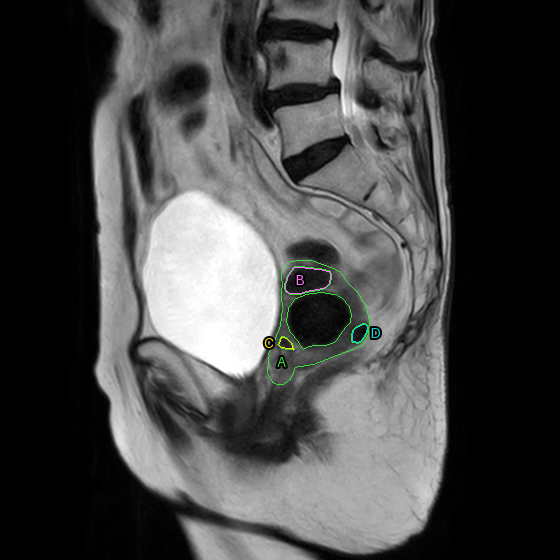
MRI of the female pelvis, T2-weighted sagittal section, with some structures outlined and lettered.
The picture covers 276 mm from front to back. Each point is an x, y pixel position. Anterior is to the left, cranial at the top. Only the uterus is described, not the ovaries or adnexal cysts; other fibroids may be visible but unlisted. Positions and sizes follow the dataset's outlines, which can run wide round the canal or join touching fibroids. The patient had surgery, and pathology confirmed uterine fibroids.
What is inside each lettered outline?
A: myometrium
B: fibroid 2
C: fibroid 4
D: fibroid 3
The slice passes through the lateral part of the uterus. At least four fibroids are seen. Fibroid 1 at (316, 319): 32 x 26 mm, intramural, T2 hypointense to the myometrium. Fibroid 2 at (300, 280): 24 x 15 mm, T2 hypointense to the myometrium. Fibroid 3 at (359, 332): 11 x 7 mm, intramural/subserosal, T2 hypointense to the myometrium. Fibroid 4 at (284, 342): 9 x 5 mm, intramural.